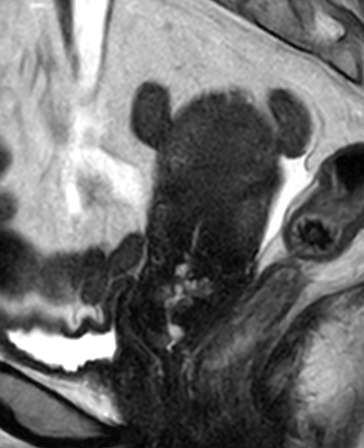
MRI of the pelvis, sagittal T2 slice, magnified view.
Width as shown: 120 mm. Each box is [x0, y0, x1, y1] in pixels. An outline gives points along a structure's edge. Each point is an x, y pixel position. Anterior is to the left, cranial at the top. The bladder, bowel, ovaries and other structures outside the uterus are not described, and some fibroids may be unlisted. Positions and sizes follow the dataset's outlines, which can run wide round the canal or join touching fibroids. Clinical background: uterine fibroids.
The slice passes through the endometrial and endocervical canals. An intramural leiomyoma in the anterior body measures 8 x 7 mm. The distance from it to the endometrium is 10 mm.
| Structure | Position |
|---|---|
| whole uterus | box [131, 86, 282, 353] |
| endometrial and endocervical canal | outline 198,223 198,237 192,250 196,262 186,274 192,280 207,279 210,297 204,300 193,296 187,308 172,314 183,330 172,353 167,350 171,333 164,300 174,293 177,267 184,262 193,244 |
| leiomyoma | box [161, 179, 184, 201] |